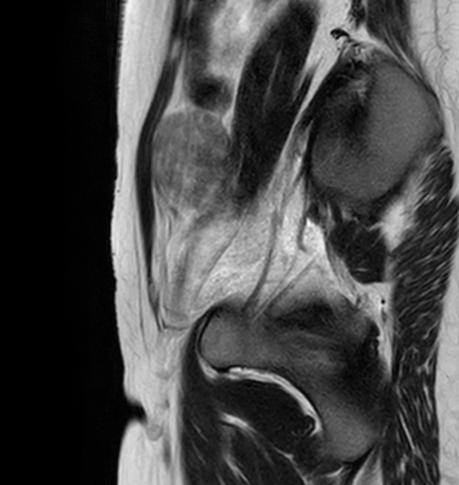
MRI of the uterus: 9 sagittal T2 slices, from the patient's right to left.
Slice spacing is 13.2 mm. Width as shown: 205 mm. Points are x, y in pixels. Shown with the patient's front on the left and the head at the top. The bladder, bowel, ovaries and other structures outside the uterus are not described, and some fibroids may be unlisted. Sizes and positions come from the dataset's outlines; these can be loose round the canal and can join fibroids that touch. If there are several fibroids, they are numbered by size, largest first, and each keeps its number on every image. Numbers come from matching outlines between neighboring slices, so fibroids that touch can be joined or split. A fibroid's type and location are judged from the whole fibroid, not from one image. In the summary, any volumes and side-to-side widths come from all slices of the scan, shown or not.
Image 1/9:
The slice passes through a fibroid, away from the endometrium. One leiomyoma is recorded on this image. Leiomyoma 1: 43 x 34 mm, in the anterior body. Points: leiomyoma 1 (189, 153).
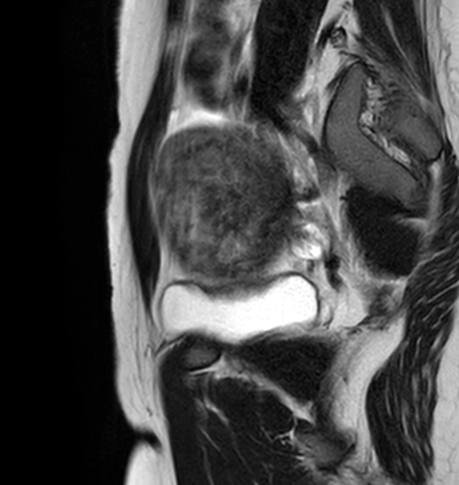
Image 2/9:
This image runs through the right lateral part of the uterus, away from the endometrium. One leiomyoma is recorded on this image. Leiomyoma 1: 54 x 51 mm, in the anterior uterine body. Points: myometrium (192, 138), leiomyoma 1 (227, 202).
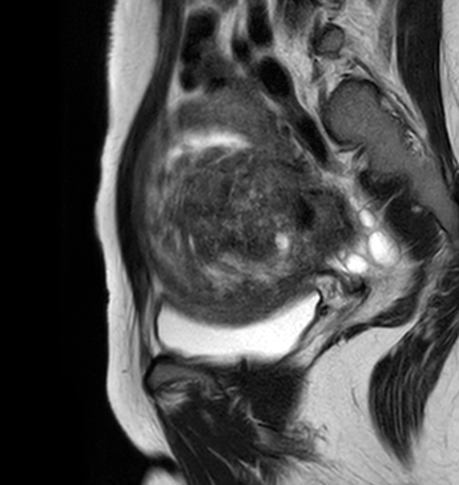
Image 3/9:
The slice passes through the right lateral part of the uterus, away from the endometrium. One leiomyoma is recorded on this image. Leiomyoma 1: 80 x 68 mm, transmural (submucosal/subserosal), in the anterior body, heterogeneous T2 signal. Points: myometrium (336, 226), leiomyoma 1 (218, 212).
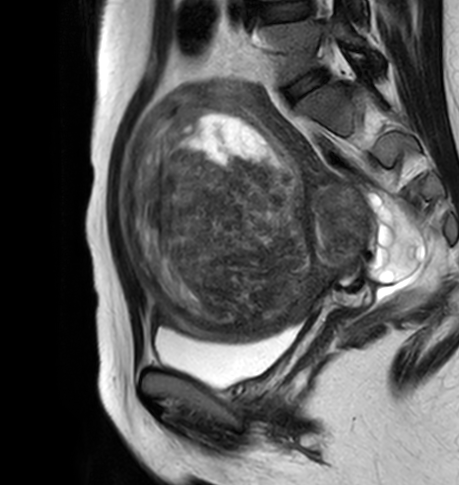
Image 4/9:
This image runs through the right lateral part of the uterus. Two leiomyomas are recorded on this image. Leiomyoma 1: 100 x 79 mm, transmural (submucosal/subserosal), in the anterior uterine body, heterogeneous T2 signal. Leiomyoma 2: 37 x 26 mm. Points: myometrium (320, 276), leiomyoma 1 (218, 201), leiomyoma 2 (341, 228).
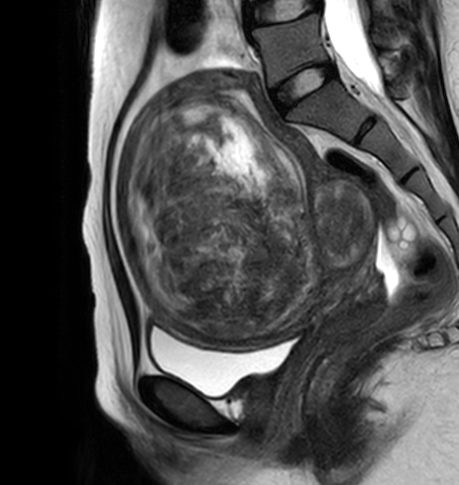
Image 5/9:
This image runs through the endometrial canal. This slice shows at least two leiomyomas. Leiomyoma 1: 110 x 83 mm, transmural (submucosal/subserosal), in the anterior body, heterogeneous T2 signal. Leiomyoma 2: 39 x 29 mm. Points: cervical stroma (342, 300), endometrial canal (240, 94), leiomyoma 1 (218, 208), leiomyoma 2 (345, 226).
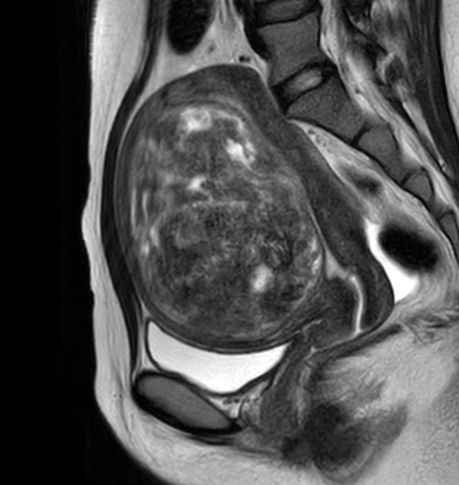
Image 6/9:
The slice passes through the endometrial and endocervical canals. The uterus is 145 x 113 mm on this image, leiomyomas included. At least one leiomyoma is seen. Leiomyoma 1: 113 x 86 mm, transmural (submucosal/subserosal), in the anterior body, heterogeneous T2 signal. Points: cervical stroma (327, 319), endocervical canal (333, 268), endometrial canal (230, 101), leiomyoma 1 (225, 241).
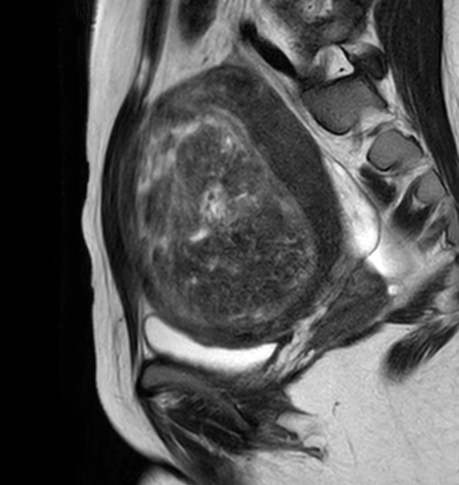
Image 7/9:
Level: through the left lateral part of the uterus. One leiomyoma is recorded on this image. Leiomyoma 1: 99 x 77 mm, transmural (submucosal/subserosal), in the anterior body, heterogeneous T2 signal. Points: myometrium (294, 158), leiomyoma 1 (227, 245).
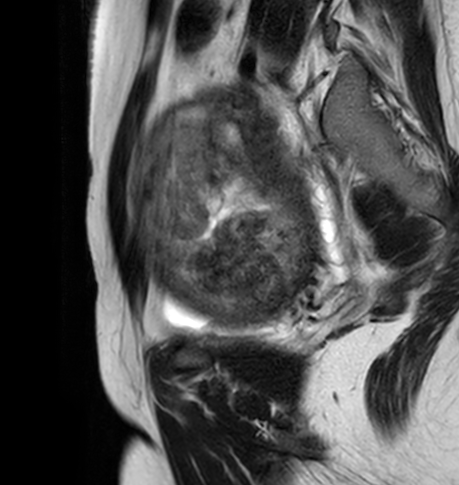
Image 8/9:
The slice passes through the left lateral part of the uterus. At least one leiomyoma is seen. Leiomyoma 1: 96 x 60 mm, transmural (submucosal/subserosal), in the anterior uterine body, heterogeneous T2 signal. Points: myometrium (258, 128), leiomyoma 1 (240, 243).
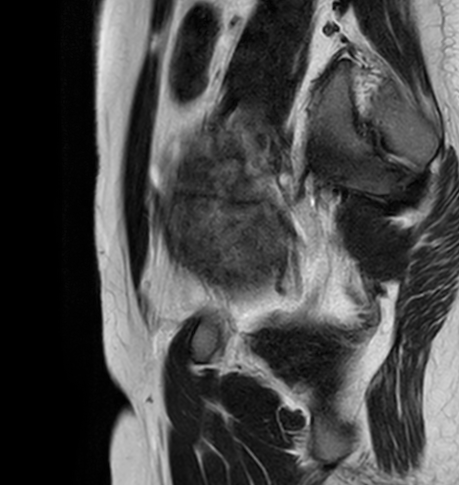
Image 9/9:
The plane lies through the left lateral part of the uterus. Points: myometrium (221, 220).
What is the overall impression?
- Uterine size with any fibroids: about 145 x 113 x 119 mm, 830 mL.
- At least two leiomyomas are recorded.
- Leiomyoma 1, the largest (image 6): 113 x 86 x 112 mm, transmural (submucosal/subserosal), in the anterior uterine body, heterogeneous T2 signal.
- Leiomyoma 2 (image 5): 39 x 29 x 33 mm.
- Total leiomyoma volume is about 528 mL.
- The diagnosis of leiomyoma was confirmed by pathology.